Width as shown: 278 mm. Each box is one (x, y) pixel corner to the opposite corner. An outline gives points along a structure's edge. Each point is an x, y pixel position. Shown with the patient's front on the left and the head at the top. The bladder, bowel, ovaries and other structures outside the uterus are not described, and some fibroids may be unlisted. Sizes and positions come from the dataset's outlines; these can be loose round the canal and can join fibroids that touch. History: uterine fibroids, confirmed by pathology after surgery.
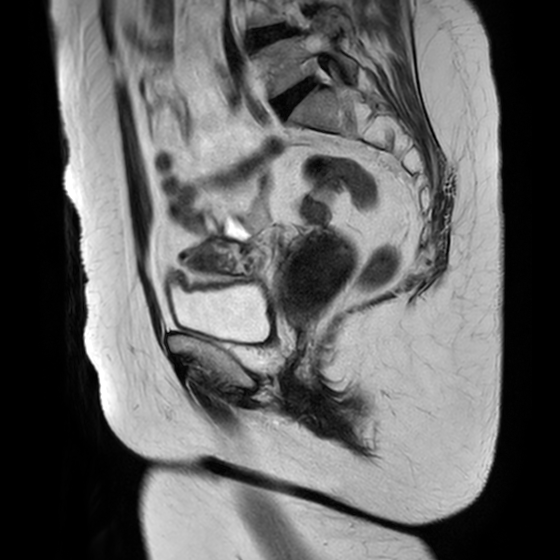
MRI of the pelvis, sagittal T2 slice.
This image runs through the lateral part of the uterus. A fibroid measures 42 x 30 mm. It is larger on neighboring slices. It is T2 hypointense to the myometrium.
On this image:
- Uterus: outline 211,236 222,237 231,250 235,266 230,272 224,275 191,270 178,262 180,251
- Fibroid: outline 319,238 345,241 353,251 353,264 324,305 316,308 295,307 283,295 283,268 309,242